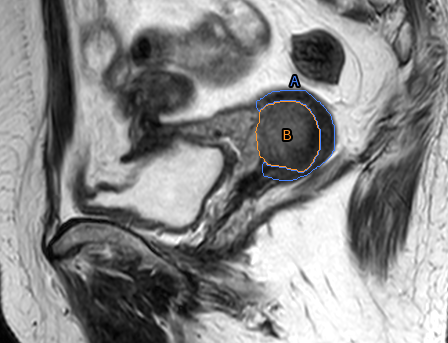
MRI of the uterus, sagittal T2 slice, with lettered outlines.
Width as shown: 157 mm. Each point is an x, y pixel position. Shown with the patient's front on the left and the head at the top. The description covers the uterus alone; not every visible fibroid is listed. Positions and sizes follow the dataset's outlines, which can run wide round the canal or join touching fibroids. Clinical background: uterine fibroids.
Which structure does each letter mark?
A: myometrium
B: fibroid
The plane lies through the lateral part of the uterus. A 27 x 24 mm fibroid is seen at (288, 136). It has heterogeneous T2 signal.